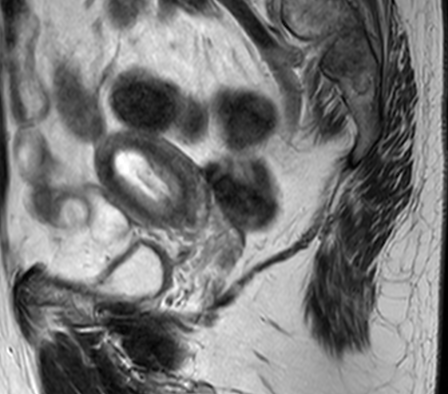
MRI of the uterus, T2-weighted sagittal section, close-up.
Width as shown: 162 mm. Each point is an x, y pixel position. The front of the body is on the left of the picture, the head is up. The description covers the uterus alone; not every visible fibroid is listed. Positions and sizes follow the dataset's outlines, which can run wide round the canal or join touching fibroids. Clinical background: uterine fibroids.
This image runs through the body of the uterus and its endometrium. A subserosal fibroid off the posterior isthmus measures 33 x 25 mm. It is heterogeneous on T2, with areas of lower and higher signal. Endometrial thickness is about 10 mm here.